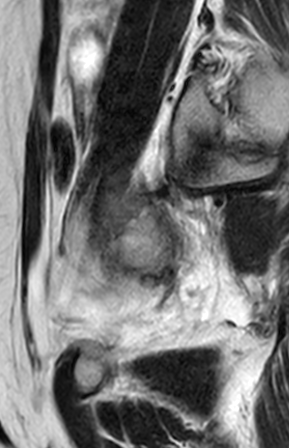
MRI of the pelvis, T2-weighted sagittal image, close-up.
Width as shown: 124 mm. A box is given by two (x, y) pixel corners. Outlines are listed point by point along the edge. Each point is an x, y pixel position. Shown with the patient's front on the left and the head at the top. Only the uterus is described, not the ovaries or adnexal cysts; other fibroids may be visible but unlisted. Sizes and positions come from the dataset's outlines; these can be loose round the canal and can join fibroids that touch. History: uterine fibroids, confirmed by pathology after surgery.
Level: through the lateral part of the uterus, away from the endometrium. A 2.9 x 2.8 cm leiomyoma is seen. It is larger on neighboring slices. It has intermediate T2 signal.
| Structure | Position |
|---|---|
| uterus with any fibroids | outline (130, 188) (146, 191) (171, 215) (179, 251) (164, 285) (141, 287) (106, 277) (93, 253) (92, 231) (102, 211) |
| leiomyoma | outline (148, 204) (173, 246) (166, 262) (151, 271) (115, 259) (110, 248) (128, 222) |